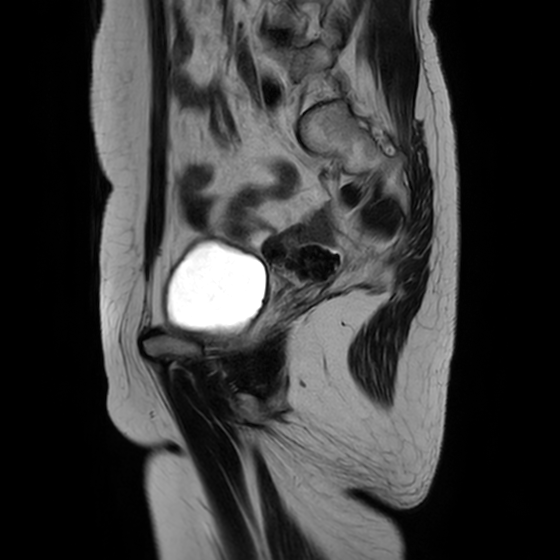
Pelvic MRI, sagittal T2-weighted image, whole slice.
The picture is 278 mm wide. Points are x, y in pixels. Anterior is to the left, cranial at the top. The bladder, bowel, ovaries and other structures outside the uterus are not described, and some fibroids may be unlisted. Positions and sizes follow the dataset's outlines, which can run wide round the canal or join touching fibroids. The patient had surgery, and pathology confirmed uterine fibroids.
The plane lies through fibroid tissue at the edge of the uterus. A fibroid measures 15 x 13 mm. On T2 it is hypointense relative to the myometrium.
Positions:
- Fibroid: (274, 249)